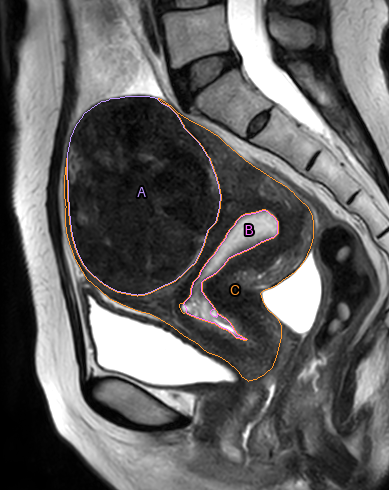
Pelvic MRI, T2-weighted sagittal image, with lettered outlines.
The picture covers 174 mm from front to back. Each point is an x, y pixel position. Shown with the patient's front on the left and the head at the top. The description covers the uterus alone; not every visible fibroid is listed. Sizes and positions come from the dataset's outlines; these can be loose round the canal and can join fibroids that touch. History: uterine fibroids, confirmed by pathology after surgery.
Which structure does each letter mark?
A: fibroid
B: endometrial and endocervical canal
C: myometrium
Level: through the body of the uterus and its endometrium. An intramural/subserosal fibroid measures 89 x 70 mm. It is hypointense to the myometrium on T2. There are nabothian cysts, up to 4 mm.